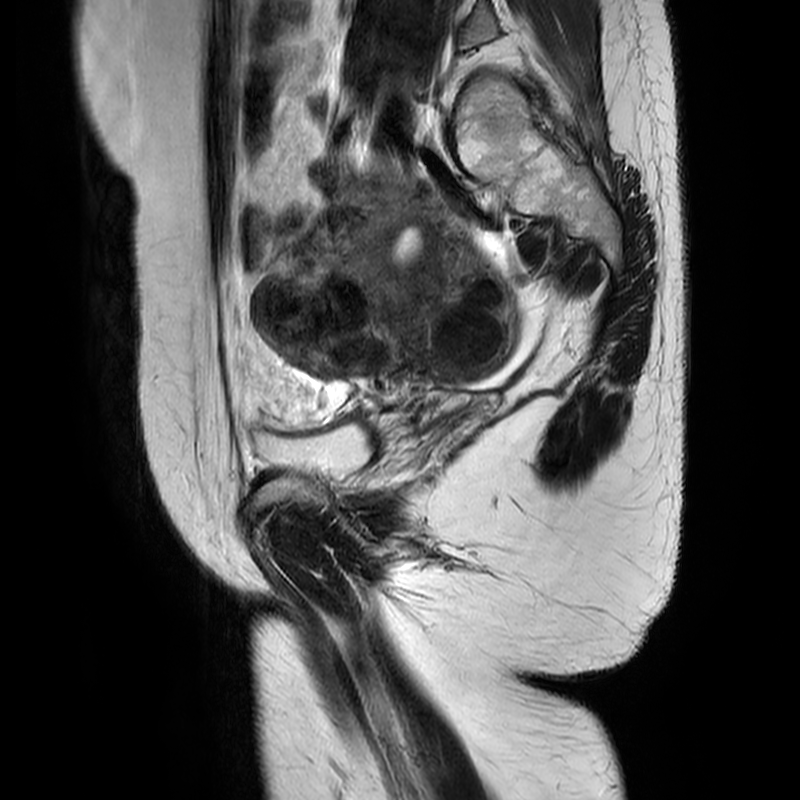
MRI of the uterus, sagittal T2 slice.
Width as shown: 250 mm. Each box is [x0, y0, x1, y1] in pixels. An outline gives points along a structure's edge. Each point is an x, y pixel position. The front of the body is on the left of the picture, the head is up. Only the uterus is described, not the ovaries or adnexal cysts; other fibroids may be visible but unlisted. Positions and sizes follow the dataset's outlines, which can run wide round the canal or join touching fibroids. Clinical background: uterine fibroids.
The plane lies through the endometrial canal. At least four fibroids are seen. Fibroid 1: 29 x 22 mm, intramural, in the posterior uterine body. Fibroid 2: 18 x 15 mm, in the anterior body. Fibroid 3: 16 x 15 mm, intramural, in the anterior uterine body. Fibroid 4: 18 x 11 mm, intramural, in the anterior body just above the isthmus. All are T2 hypointense to the myometrium.
The uterus is seen at outline 359,176 424,180 509,284 516,334 483,378 346,381 287,362 254,331 252,288 263,270 313,221 341,179.
The endometrial canal is seen at outline 411,224 422,237 422,242 418,255 400,276 392,258 392,248 400,231.
Fibroid 1 lies at outline 477,280 491,280 502,296 498,303 501,336 488,363 460,365 433,346 430,329 432,320 459,300.
Fibroid 2 is seen at outline 337,282 358,287 366,303 362,321 351,328 330,326 311,308 314,294 328,284.
Fibroid 3: outline 270,278 286,280 295,286 303,304 294,319 260,320 255,307 255,293.
Fibroid 4: outline 364,334 374,335 384,348 388,359 381,365 371,368 336,364 332,349 339,343.